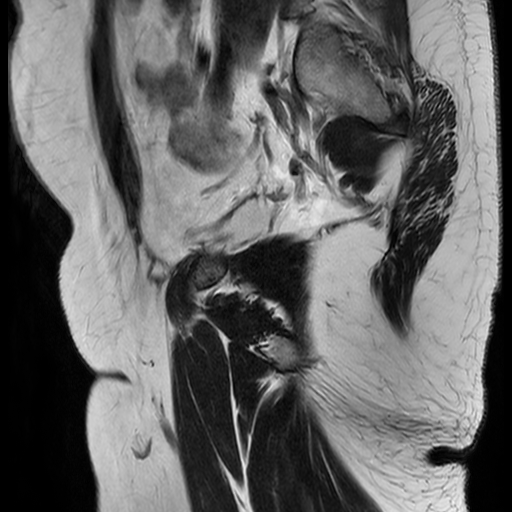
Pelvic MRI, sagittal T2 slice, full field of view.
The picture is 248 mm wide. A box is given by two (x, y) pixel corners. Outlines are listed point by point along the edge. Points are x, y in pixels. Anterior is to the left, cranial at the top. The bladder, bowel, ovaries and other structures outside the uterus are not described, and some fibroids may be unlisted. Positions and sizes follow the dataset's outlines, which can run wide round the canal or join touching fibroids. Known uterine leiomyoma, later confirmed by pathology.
The plane lies through the lateral part of the uterus, away from the endometrium.
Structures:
- Whole uterus: box (169, 112)-(239, 174)